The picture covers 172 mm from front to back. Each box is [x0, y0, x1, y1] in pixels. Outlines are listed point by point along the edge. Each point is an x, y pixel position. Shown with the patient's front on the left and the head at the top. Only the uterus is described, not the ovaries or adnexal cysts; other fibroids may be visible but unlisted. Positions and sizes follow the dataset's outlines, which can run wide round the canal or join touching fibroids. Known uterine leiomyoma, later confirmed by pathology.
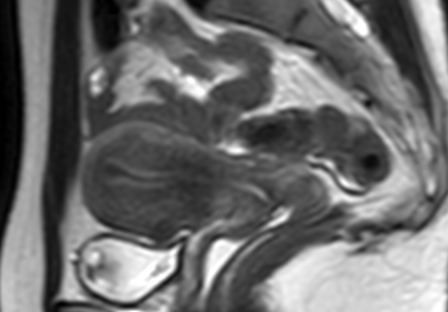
Pelvic MRI, sagittal T2 slice, close-up.
This image runs through the endometrial and endocervical canals. The uterus lies anteverted. The uterus is 9.2 x 4.4 cm on this image, myomas included. There is a 1.0 x 0.8 cm intramural/subserosal myoma in the anterior uterine body. It lies mostly within the myometrium and has a subserosal part. On T2 it is hypointense relative to the myometrium.
[{"name": "uterus", "at": "box [83, 122, 321, 239]"}, {"name": "endometrial and endocervical canal", "at": "outline 107,160 114,160 138,169 171,169 199,177 250,181 256,183 272,197 272,201 270,203 240,185 211,183 189,179 183,175 138,175 126,171 120,166 109,164"}, {"name": "endometrium", "at": "outline 112,177 124,177 140,183 171,181 154,187 136,187 128,183 109,183 105,179"}, {"name": "myoma", "at": "box [151, 218, 176, 239]"}]